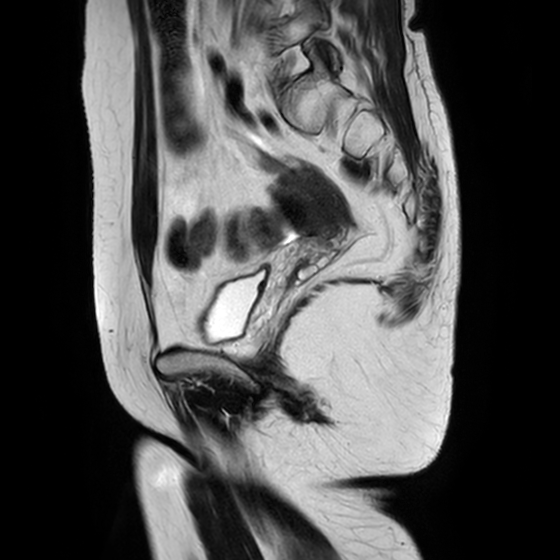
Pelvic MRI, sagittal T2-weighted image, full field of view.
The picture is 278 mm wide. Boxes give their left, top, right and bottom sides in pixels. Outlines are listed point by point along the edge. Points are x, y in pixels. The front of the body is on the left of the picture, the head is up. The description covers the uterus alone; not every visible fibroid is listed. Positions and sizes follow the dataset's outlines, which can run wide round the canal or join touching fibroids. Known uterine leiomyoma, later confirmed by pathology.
The slice passes through the lateral part of the uterus. There is a 20 x 10 mm fibroid. It is hypointense to the myometrium on T2.
Uterus with any fibroids: outline (303, 167) (320, 171) (346, 202) (350, 223) (330, 238) (297, 235) (271, 196) (273, 183) (280, 175).
The fibroid is seen at outline (279, 195) (292, 197) (303, 209) (304, 222) (296, 231) (274, 198).